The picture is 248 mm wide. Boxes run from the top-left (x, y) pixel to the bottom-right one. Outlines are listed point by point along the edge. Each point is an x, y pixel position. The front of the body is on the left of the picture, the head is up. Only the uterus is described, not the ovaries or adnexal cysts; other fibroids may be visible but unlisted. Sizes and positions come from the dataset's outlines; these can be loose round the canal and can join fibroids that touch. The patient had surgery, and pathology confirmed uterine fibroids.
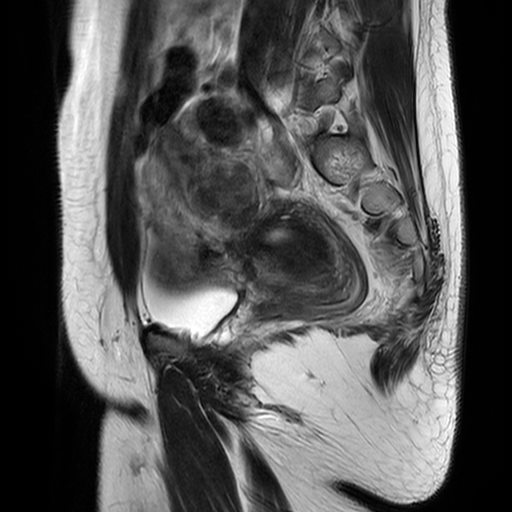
MRI of the pelvis, T2-weighted sagittal image, full field of view.
The slice passes through the endometrial canal. At least four fibroids are seen. Fibroid 1: 37 x 32 mm, in the posterior uterine body. Fibroid 2: 26 x 20 mm, intramural, at the posterior fundus, T2 hypointense to the myometrium. Fibroid 3: 21 x 14 mm, in the anterior uterine body, T2 isointense to the myometrium. Fibroid 4: 10 x 7 mm, intramural, in the posterior body just below the fundus, T2 hypointense to the myometrium.
The whole uterus is seen at outline 203,98 231,98 280,124 296,159 289,195 328,219 342,242 347,258 333,282 278,291 237,278 183,286 152,273 149,256 156,222 142,189 141,171 160,129.
The endometrium lies at outline 274,228 285,228 290,230 290,239 280,243 267,243 265,240 265,234 268,230.
Fibroid 1 occupies outline 215,156 240,160 255,190 257,205 253,215 236,226 201,213 190,194 190,178 194,170.
Fibroid 2: outline 212,99 227,104 238,117 242,136 237,142 224,145 207,139 203,134 198,123 198,109 202,103.
Fibroid 3 occupies outline 162,254 173,254 187,258 195,269 190,279 180,282 162,281 152,268 153,262.
Fibroid 4 is seen at box (243, 110) to (257, 128).